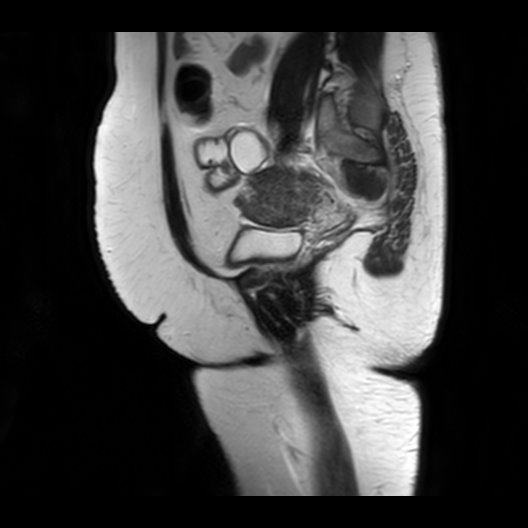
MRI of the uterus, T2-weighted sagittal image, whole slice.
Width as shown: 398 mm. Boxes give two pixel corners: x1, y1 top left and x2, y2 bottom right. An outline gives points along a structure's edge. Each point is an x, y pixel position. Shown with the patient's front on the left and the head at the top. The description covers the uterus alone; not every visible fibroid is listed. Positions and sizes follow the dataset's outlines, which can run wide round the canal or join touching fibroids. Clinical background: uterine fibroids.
This image runs through the lateral part of the uterus, away from the endometrium.
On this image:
- Uterus: outline 272,169 301,169 322,185 310,219 287,228 264,226 253,222 234,206 233,195 243,180